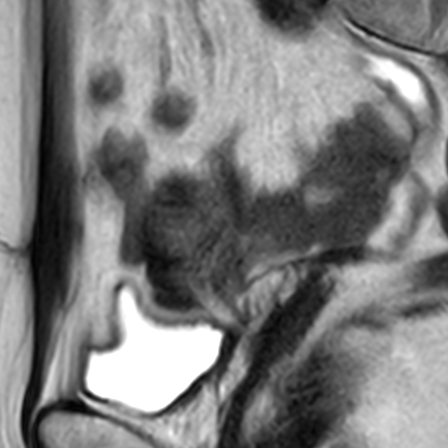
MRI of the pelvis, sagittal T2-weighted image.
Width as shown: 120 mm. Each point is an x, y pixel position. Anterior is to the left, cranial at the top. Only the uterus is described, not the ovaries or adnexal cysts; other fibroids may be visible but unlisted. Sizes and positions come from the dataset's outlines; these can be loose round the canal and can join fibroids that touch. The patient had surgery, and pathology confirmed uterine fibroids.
This image runs through the lateral part of the uterus.
Myometrium: (189, 230).